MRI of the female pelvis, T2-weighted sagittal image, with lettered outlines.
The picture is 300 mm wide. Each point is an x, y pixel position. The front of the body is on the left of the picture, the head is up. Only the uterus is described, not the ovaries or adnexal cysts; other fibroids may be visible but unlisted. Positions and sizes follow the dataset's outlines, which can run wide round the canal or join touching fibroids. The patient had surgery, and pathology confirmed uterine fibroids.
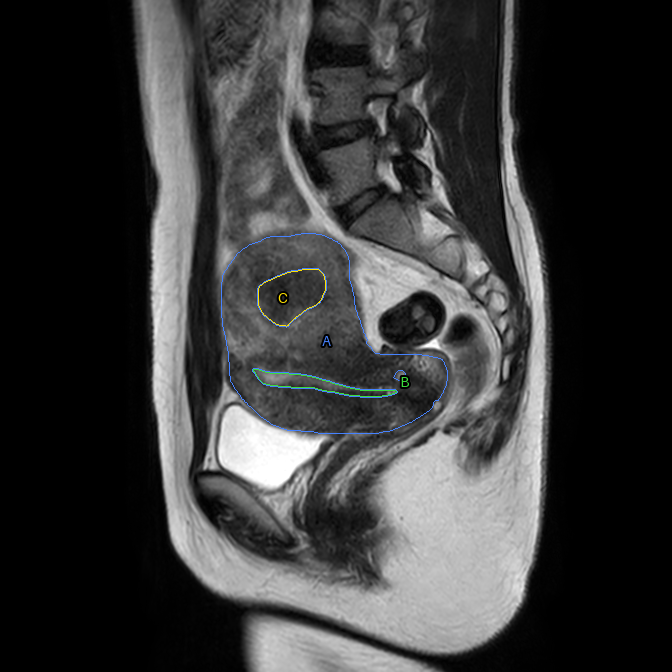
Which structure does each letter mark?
A: myometrium
B: endometrial and endocervical canal
C: fibroid
The slice passes through the body of the uterus and its endometrium. A fibroid high in the posterior body, near the fundus measures 3.3 x 2.2 cm. It is hypointense to the myometrium on T2. The endometrium is about 5 mm thick on this image. At least three nabothian cysts are seen, the largest 5 mm.